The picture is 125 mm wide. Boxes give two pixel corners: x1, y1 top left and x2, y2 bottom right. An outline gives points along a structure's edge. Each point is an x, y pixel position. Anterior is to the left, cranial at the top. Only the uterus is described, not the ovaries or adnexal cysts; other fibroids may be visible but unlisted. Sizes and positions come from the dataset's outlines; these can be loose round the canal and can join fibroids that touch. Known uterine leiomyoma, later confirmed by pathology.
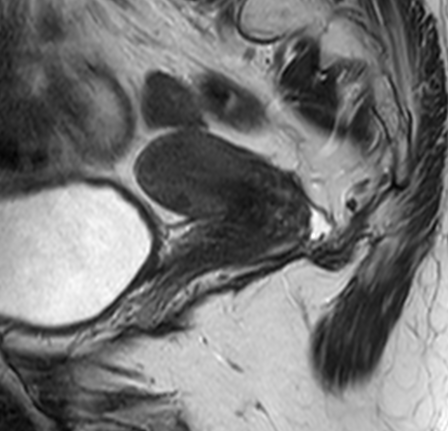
Pelvic MRI, T2-weighted sagittal image, magnified view.
Level: through the myometrium, at the margin of the endometrial canal. An intramural fibroid measures 5 x 4 mm.
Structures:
- Uterus with any fibroids: outline 179,133 223,138 282,174 306,206 303,235 240,261 193,259 188,246 226,219 162,207 138,185 136,173 141,153 153,141
- Endometrium: box x1=184 y1=172 x2=206 y2=176
- Fibroid: box x1=172 y1=193 x2=189 y2=208